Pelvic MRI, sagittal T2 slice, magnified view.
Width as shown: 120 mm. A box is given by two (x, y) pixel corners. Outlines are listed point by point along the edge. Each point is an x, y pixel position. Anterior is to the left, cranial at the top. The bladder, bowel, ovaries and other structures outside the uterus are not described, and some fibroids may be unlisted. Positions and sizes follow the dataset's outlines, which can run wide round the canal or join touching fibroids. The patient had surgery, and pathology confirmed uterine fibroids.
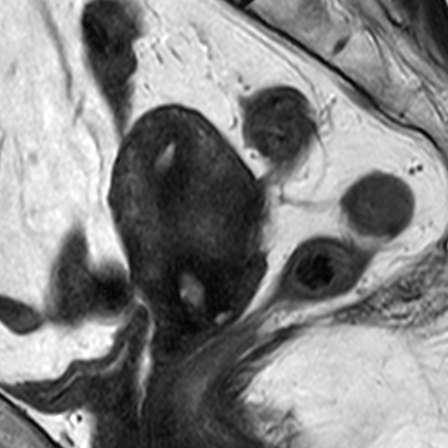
This image runs through the endocervical canal and the edge of the endometrial canal. A 12 x 11 mm intramural myoma is seen in the posterior uterine body. It is about isointense to the myometrium on T2.
The uterus lies at box (108, 107)-(261, 359).
The endocervical canal lies at box (181, 275)-(201, 308).
The endometrium occupies box (155, 145)-(172, 169).
The myoma is seen at box (210, 175)-(250, 214).